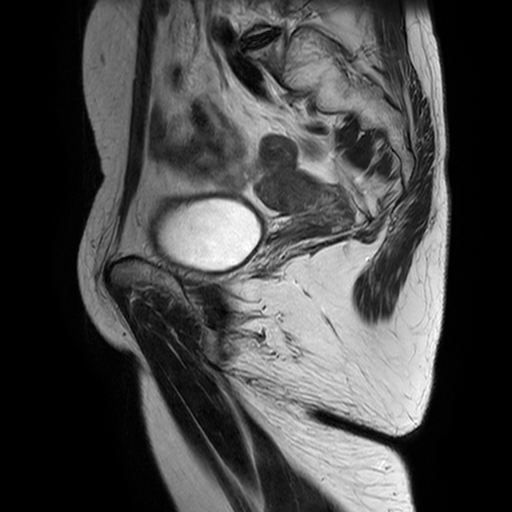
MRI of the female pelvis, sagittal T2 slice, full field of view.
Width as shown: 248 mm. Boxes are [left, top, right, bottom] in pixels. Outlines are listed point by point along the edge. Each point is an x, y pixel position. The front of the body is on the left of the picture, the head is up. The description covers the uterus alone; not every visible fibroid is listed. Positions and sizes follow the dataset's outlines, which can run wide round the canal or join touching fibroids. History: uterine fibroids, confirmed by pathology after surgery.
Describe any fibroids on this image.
An intramural/subserosal myoma at (257, 186) measures 5 x 5 mm. It lies mostly within the myometrium and has a subserosal part.
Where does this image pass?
The slice passes through the lateral part of the uterus, away from the endometrium.
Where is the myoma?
Box [253, 183, 261, 191].